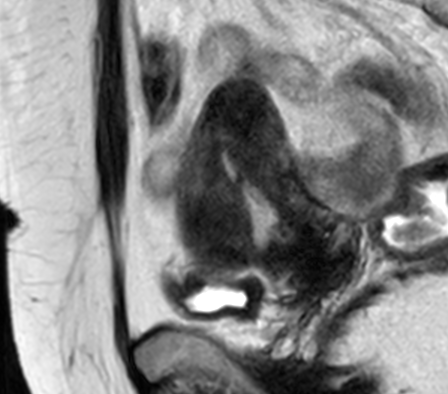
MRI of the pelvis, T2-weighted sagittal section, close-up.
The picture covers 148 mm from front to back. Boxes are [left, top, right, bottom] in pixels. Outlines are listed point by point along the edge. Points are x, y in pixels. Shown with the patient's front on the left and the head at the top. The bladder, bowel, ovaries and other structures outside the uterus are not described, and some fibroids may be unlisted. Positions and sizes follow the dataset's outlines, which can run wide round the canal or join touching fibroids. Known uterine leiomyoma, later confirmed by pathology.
Findings: The plane lies through the body of the uterus and its endometrium. This slice shows at least two myomas. Myoma 1: 24 x 19 mm, low in the anterior body, near the isthmus. Myoma 2: 20 x 20 mm, intramural/subserosal, in the fundus. Both are hypointense to the myometrium on T2. This slice cuts myoma 1 off-center.
Structures:
- Uterus: outline 228,80 267,92 306,192 352,222 360,264 342,286 310,292 255,268 220,280 192,262 176,214 178,162 202,102
- Endometrium: outline 226,150 229,164 276,210 279,223 288,231 288,240 268,238 265,244 255,243 250,210 244,198 243,178 240,176 232,177 228,174 223,161 223,153
- Myoma 1: outline 196,195 220,196 240,208 241,246 237,252 219,255 201,247 190,237 183,225 183,205
- Myoma 2: outline 228,80 246,80 262,93 261,122 247,134 223,134 208,120 210,95
Impression: Uterine myomas; the largest on this image measures 24 x 19 mm.